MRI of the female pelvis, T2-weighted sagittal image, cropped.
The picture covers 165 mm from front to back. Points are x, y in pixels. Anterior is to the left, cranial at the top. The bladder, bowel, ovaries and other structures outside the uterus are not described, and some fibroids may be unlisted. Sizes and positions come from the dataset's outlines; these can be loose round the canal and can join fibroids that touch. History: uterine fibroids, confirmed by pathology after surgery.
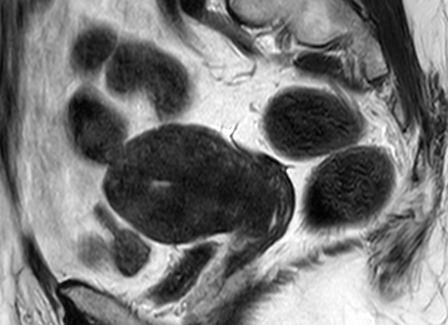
Level: through the myometrium, at the margin of the endometrial canal. Three myomas are recorded on this image. Myoma 1: 1.1 x 0.7 cm, in the anterior uterine body, T2 hypointense to the myometrium. Myoma 2: 7 x 6 mm, intramural, at the anterior isthmus. Myoma 3: 4 x 3 mm, intramural, in the posterior body.
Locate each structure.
The myometrium is seen at (215, 177).
Endometrium: (155, 184).
Myoma 1 lies at (172, 214).
Myoma 2 lies at (217, 218).
Myoma 3 is seen at (188, 151).